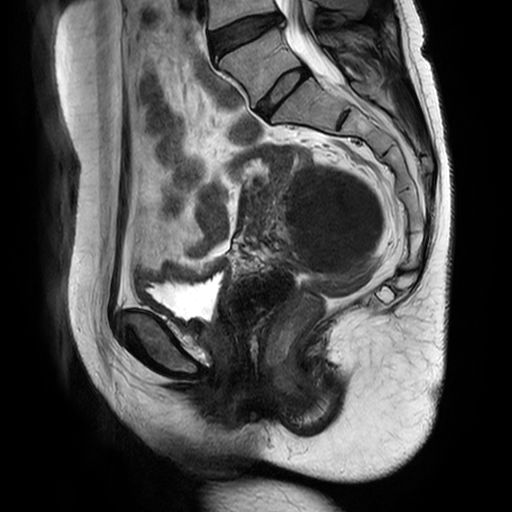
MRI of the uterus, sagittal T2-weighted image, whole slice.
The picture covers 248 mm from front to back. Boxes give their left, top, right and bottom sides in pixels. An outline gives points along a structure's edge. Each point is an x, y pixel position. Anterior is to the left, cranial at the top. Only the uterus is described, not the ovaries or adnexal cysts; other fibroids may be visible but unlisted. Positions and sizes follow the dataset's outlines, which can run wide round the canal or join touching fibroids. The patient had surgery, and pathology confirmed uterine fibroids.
The slice passes through the lateral part of the uterus, away from the endometrium. A 54 x 49 mm myoma is seen. It is of intermediate signal on T2.
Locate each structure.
Whole uterus: outline (271, 273) (288, 274) (293, 281) (290, 292) (278, 303) (259, 310) (250, 322) (234, 322) (227, 311) (232, 286) (244, 279).
The myoma lies at outline (313, 166) (355, 177) (380, 205) (380, 237) (370, 253) (348, 270) (316, 273) (297, 259) (290, 244) (285, 217) (288, 187) (299, 170).